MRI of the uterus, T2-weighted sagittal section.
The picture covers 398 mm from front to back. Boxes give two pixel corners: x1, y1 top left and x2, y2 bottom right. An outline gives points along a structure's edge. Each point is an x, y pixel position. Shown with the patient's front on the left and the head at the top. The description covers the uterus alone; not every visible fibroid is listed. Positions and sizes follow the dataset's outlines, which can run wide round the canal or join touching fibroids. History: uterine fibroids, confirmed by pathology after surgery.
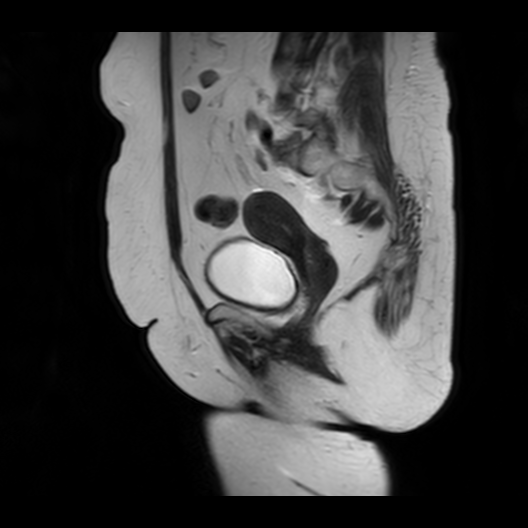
This image runs through the endocervical canal and the edge of the endometrial canal. This slice shows at least three fibroids. Fibroid 1: 11 x 11 mm, intramural, T2 hypointense to the myometrium. Fibroid 2: 9 x 7 mm, intramural, in the fundus. Fibroid 3: 6 x 5 mm, intramural, at the posterior isthmus.
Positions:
- Uterus: outline 255,192 273,192 281,196 321,238 335,269 328,286 310,288 304,285 291,259 276,246 255,237 247,228 243,203
- Endocervical canal: outline 305,247 308,247 312,253 313,282 311,281 309,268 304,255
- Endometrial canal: outline 282,225 284,225 288,227 291,233 291,235 290,235 289,233 285,229 284,229
- Fibroid 1: outline 298,235 304,237 305,239 304,245 300,248 297,248 293,245 293,240 295,236
- Fibroid 2: box x1=255 y1=205 x2=265 y2=211
- Fibroid 3: box x1=323 y1=258 x2=329 y2=265